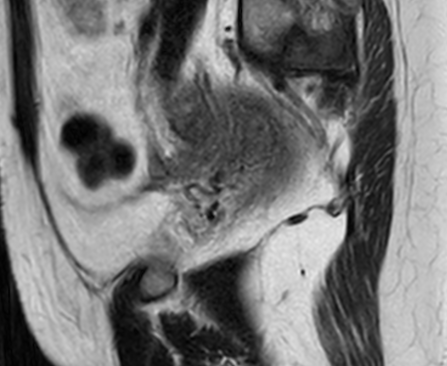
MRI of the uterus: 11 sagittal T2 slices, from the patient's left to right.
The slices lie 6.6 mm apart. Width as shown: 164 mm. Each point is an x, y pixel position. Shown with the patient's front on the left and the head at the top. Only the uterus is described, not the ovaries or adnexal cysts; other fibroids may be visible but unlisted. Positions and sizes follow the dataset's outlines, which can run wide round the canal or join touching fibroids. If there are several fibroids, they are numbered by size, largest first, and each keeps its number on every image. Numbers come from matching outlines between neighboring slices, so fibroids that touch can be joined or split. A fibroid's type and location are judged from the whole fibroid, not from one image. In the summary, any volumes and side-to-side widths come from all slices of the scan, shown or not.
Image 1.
The plane lies through the left lateral part of the uterus, away from the endometrium. Points: myometrium (237, 147).
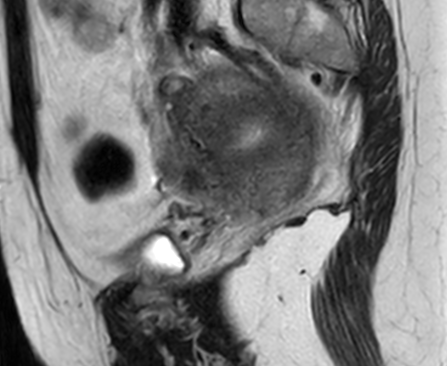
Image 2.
Level: through the body of the uterus and its endometrium. Points: myometrium (189, 136), endometrium (254, 133).
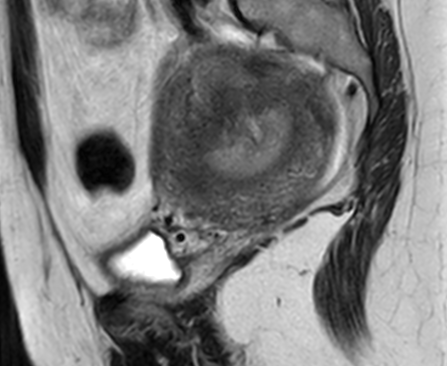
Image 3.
This image runs through the endometrial canal. Endometrial thickness is about 10 mm here. Points: myometrium (204, 105), endometrium (266, 133).
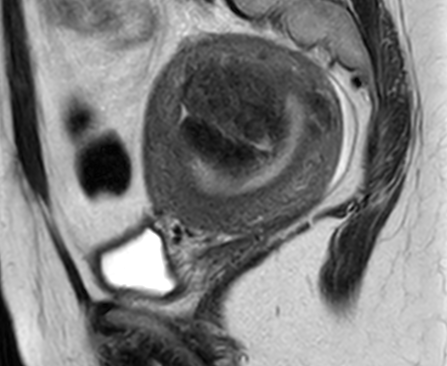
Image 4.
This image runs through the body of the uterus and its endometrium. There is a 4.6 x 4.2 cm submucosal fibroid. Points: myometrium (169, 164), endometrium (213, 184), fibroid (235, 114).
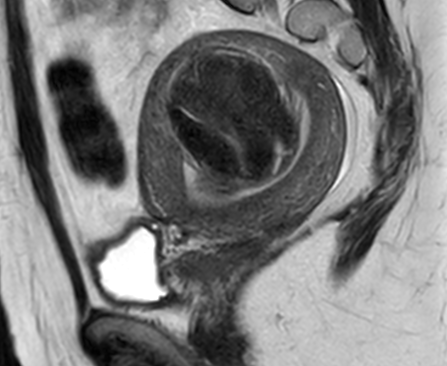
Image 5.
The slice passes through the endometrial canal. There is a 5.6 x 5.1 cm submucosal fibroid. Points: myometrium (232, 230), endometrium (193, 193), fibroid (237, 119).
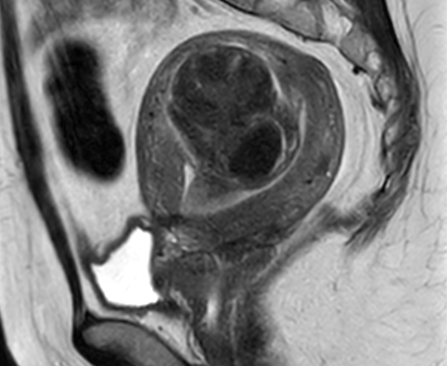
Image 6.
Level: through the endometrial canal. A submucosal fibroid measures 6.1 x 5.2 cm. Points: myometrium (198, 251), endometrium (245, 193), fibroid (241, 134).
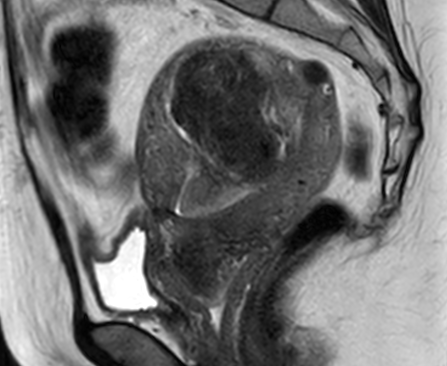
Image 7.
This image runs through the endometrial canal. There is a 6.4 x 5.2 cm submucosal fibroid. Points: cervical stroma (197, 268), endometrium (245, 190), fibroid (220, 103).
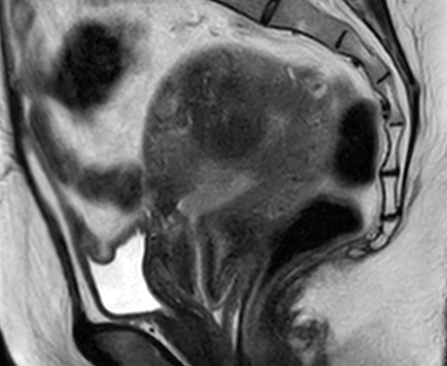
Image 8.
The slice passes through the endometrial and endocervical canals. A submucosal fibroid measures 4.2 x 3.4 cm. Points: myometrium (291, 167), endometrium (219, 182), fibroid (221, 113).
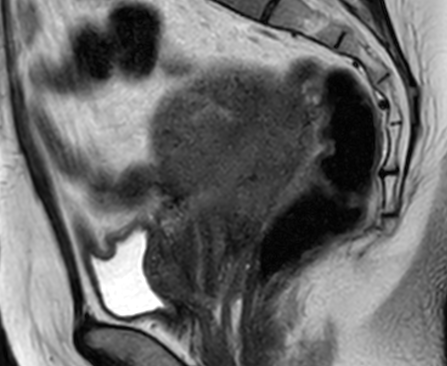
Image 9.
The slice passes through the endocervical canal, with the endometrium out of plane. Points: myometrium (232, 135), endocervical canal (201, 251).
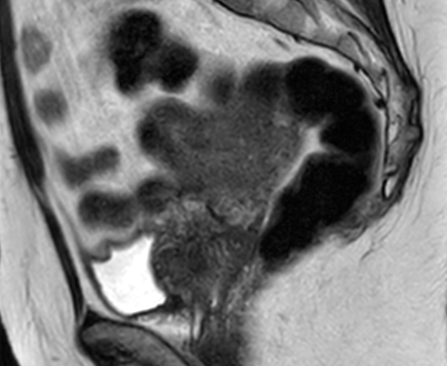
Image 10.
Level: through the right lateral part of the uterus. Points: myometrium (230, 146).
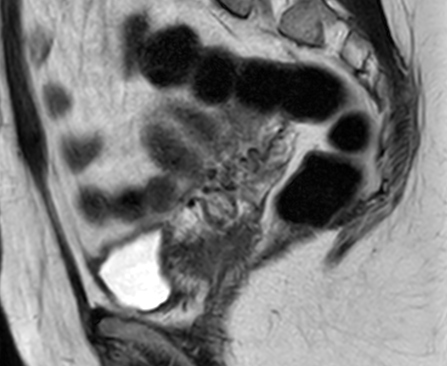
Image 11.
Level: through the cervix. Points: cervical stroma (223, 248).
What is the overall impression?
With any fibroids the uterus measures about 9.8 x 7.1 x 7.3 cm (two sagittal diameters x width) and 260 mL. A single fibroid is recorded. The fibroid (image 6): 6.1 x 5.2 x 3.3 cm, submucosal.